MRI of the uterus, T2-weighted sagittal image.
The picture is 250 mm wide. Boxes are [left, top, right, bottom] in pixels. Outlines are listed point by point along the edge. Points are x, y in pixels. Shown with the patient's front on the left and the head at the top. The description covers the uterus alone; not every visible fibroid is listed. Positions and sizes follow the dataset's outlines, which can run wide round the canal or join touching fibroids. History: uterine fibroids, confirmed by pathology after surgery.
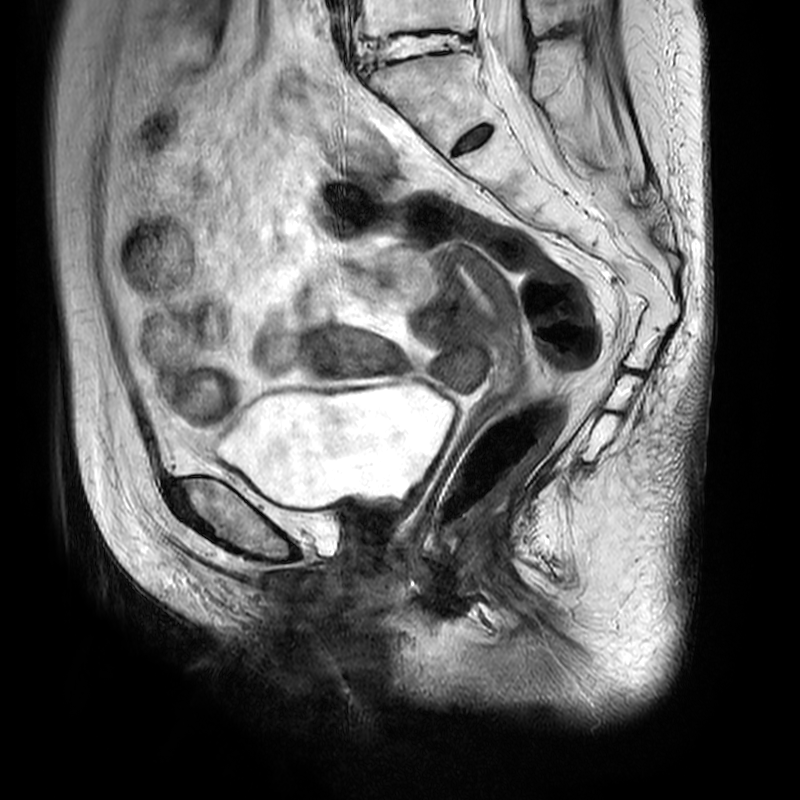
The slice passes through the body of the uterus and its endometrium. A 5 x 3 mm fibroid is seen in the anterior body at (455, 307).